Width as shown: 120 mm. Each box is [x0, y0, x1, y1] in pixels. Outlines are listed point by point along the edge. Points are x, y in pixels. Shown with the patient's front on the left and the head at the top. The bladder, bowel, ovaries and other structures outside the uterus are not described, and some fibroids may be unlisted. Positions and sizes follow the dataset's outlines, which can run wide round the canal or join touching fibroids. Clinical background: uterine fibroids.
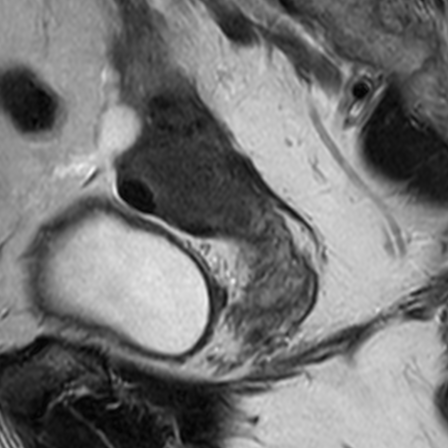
Pelvic MRI, T2-weighted sagittal section, cropped.
Level: through the lateral part of the uterus, away from the endometrium. An 11 x 7 mm intramural/subserosal fibroid is seen at (140, 195). It lies mostly within the myometrium and has a subserosal part. It is T2 hypointense to the myometrium.